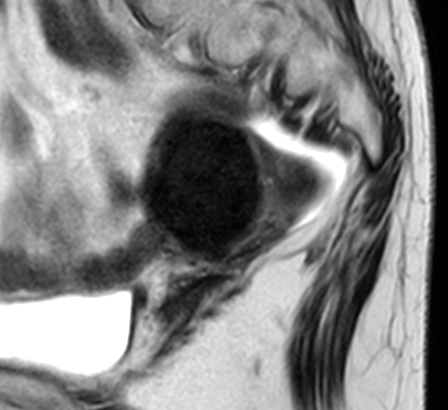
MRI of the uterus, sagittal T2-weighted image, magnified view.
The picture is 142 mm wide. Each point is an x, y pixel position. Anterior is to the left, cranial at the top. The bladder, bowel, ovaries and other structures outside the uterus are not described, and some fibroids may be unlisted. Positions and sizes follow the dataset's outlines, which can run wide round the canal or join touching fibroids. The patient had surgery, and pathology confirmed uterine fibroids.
The plane lies through the edge of the endometrial canal. Two leiomyomas are recorded on this image. Leiomyoma 1: 46 x 38 mm, low in the anterior body, near the isthmus. Leiomyoma 2: 12 x 10 mm, intramural. Both are T2 hypointense to the myometrium.
The myometrium lies at (274, 213).
Endometrium: (281, 168).
Leiomyoma 1 lies at (202, 179).
Leiomyoma 2: (298, 187).